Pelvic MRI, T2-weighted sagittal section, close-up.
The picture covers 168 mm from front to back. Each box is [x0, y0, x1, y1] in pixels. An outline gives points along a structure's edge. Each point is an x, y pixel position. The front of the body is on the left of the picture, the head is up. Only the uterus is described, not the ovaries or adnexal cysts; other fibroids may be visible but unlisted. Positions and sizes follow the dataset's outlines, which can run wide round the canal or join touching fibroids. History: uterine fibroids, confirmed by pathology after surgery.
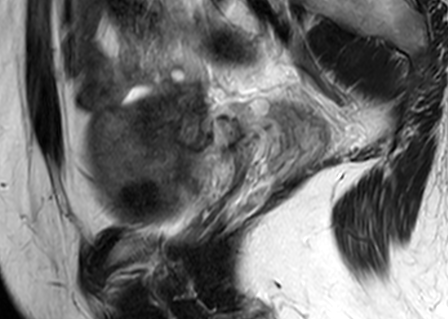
This image runs through the lateral part of the uterus. At least two myomas are seen. Myoma 1: 2.5 x 2.0 cm, T2 isointense to the myometrium. Myoma 2: 1.6 x 1.4 cm, intramural, T2 hypointense to the myometrium.
[{"name": "uterus", "at": "box [86, 84, 214, 221]"}, {"name": "myoma 1", "at": "box [148, 94, 208, 150]"}, {"name": "myoma 2", "at": "box [121, 181, 162, 214]"}]